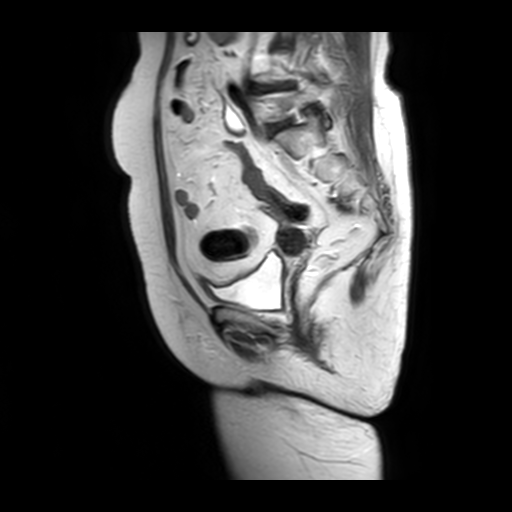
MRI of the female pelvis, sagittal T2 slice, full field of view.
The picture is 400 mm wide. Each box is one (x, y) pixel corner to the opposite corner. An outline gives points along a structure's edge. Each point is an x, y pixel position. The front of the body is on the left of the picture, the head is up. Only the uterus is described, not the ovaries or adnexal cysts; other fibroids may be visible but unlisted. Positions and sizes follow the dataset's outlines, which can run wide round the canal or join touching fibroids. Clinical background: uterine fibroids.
Level: through a fibroid, away from the endometrium. There is a 2.6 x 2.3 cm fibroid. On T2 it is hypointense relative to the myometrium.
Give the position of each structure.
The fibroid is seen at outline 282,228 297,228 303,232 305,246 297,254 284,253 276,242 276,233.